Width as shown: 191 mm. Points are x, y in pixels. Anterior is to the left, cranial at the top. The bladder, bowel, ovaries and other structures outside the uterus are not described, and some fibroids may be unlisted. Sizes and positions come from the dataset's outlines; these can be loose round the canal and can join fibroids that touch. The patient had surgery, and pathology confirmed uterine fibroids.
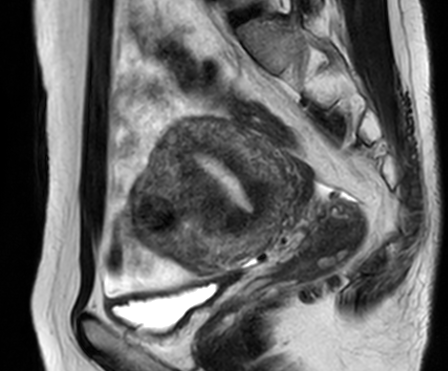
MRI of the uterus, T2-weighted sagittal section, close-up.
Level: through the body of the uterus and its endometrium. An intramural leiomyoma in the anterior fundus measures 18 x 16 mm. It is hypointense to the myometrium on T2. The endometrium is about 7 mm thick on this image.
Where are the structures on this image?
The myometrium lies at (213, 233).
The endometrium is seen at (218, 170).
The leiomyoma is seen at (157, 215).